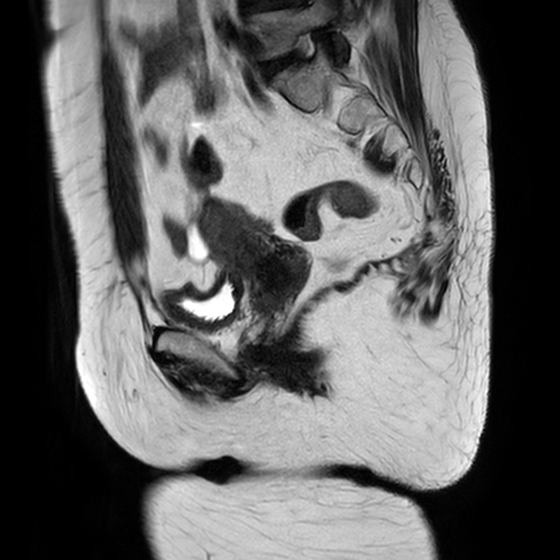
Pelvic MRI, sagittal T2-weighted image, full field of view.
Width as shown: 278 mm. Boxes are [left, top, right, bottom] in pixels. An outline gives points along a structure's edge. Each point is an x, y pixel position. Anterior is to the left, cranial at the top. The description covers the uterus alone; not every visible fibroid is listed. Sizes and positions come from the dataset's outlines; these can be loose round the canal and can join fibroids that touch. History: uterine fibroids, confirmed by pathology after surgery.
This image runs through the myometrium, with the endometrium out of plane.
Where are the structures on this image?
The whole uterus is seen at outline 207,195 242,206 266,221 276,236 310,254 306,279 291,303 213,261 197,224.